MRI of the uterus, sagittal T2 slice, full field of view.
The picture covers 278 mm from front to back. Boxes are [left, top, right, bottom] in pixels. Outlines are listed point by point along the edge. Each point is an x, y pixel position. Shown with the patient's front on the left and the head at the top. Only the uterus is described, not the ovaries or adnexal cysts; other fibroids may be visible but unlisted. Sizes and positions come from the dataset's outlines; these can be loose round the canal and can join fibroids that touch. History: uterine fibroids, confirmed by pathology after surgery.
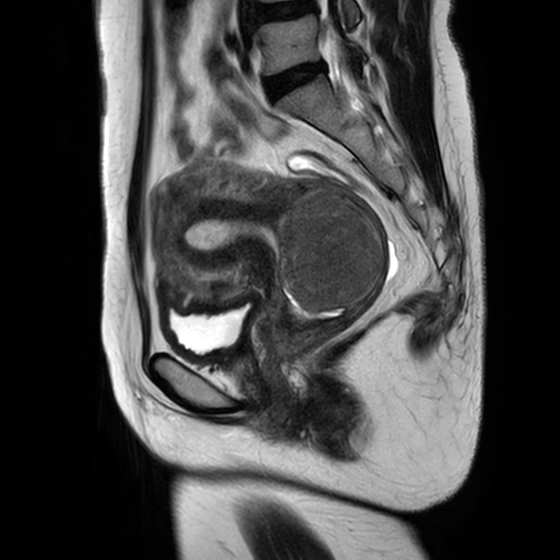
The slice passes through the endometrial and endocervical canals. The uterus is anteverted. There is a 62 x 56 mm transmural (submucosal/subserosal) fibroid in the posterior body. It takes up nearly the full thickness of the myometrium, from endometrium to serosa.